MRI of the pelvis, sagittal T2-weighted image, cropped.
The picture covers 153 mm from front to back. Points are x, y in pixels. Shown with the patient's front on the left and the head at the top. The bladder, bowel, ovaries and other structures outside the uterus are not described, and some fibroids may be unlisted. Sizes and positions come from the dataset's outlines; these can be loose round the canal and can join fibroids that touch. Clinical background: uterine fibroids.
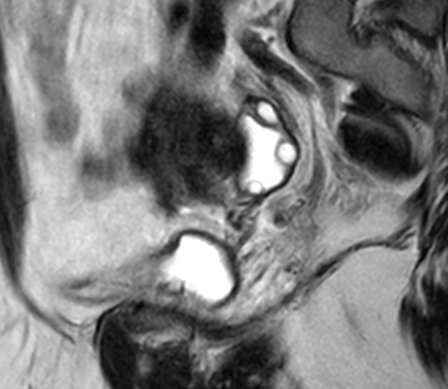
Level: through the lateral part of the uterus, away from the endometrium.
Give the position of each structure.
The myometrium is seen at (185, 149).